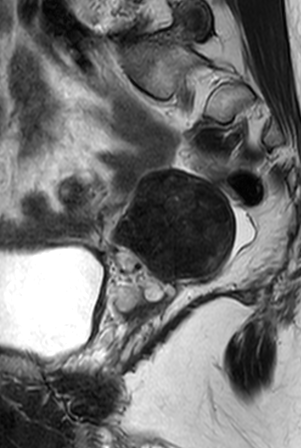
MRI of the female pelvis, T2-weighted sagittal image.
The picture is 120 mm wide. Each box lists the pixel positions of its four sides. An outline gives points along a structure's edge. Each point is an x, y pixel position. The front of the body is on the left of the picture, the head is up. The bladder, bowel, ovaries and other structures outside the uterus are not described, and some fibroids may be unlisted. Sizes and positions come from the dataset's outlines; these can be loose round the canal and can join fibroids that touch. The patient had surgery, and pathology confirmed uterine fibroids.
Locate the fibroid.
Box left=112, top=172, right=231, bottom=282.
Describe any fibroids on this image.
A 48 x 44 mm fibroid is seen. It is T2 hypointense to the myometrium.
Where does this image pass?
This image runs through a fibroid, away from the endometrium.